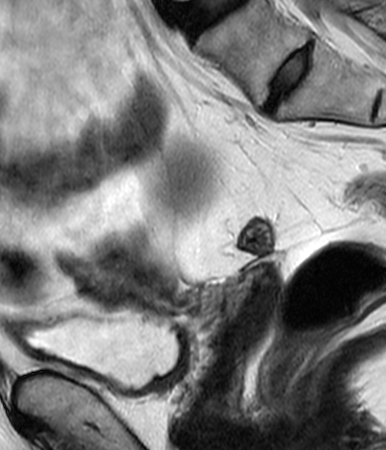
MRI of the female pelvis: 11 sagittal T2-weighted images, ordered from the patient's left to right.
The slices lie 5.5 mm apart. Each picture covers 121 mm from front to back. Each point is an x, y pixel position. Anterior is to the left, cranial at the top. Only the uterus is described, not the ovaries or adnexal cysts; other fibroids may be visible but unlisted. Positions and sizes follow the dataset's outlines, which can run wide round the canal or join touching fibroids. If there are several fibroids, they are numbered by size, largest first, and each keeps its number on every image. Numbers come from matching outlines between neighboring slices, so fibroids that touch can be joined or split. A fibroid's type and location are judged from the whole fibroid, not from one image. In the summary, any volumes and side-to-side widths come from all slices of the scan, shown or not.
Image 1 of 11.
Level: through the left lateral part of the uterus. Points: myometrium (181, 178).
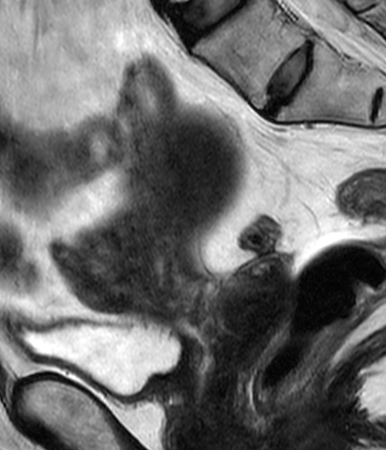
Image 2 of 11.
This image runs through the left lateral part of the uterus. One myoma is recorded on this image. Myoma 1: 38 x 30 mm, in the posterior uterine body. Points: myometrium (122, 265), myoma 1 (190, 166).
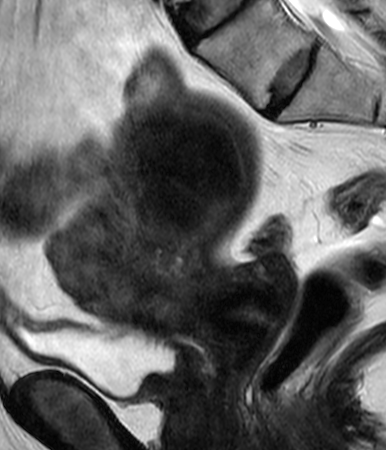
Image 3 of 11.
The slice passes through the cervix and its canal but beside the endometrium. At least one myoma is seen. Myoma 1: 41 x 36 mm, intramural/subserosal, in the posterior body. Points: myometrium (119, 266), endocervical canal (246, 313), myoma 1 (185, 170).
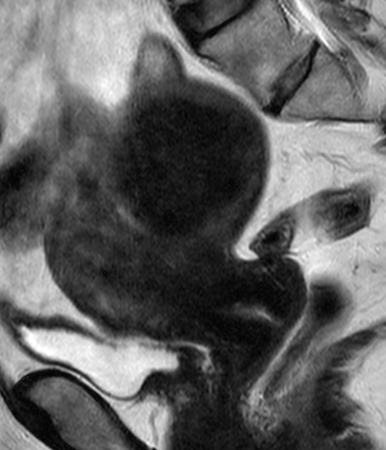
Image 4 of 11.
This image runs through the cervix and its canal but beside the endometrium. At least one myoma is seen. Myoma 1: 45 x 44 mm, intramural/subserosal, in the posterior body. Points: myometrium (97, 254), endocervical canal (260, 313), myoma 1 (180, 165).
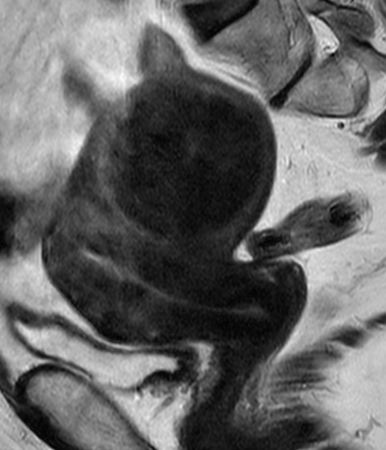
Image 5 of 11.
This image runs along the endocervical canal and up the endometrial canal. At least two myomas are seen. Myoma 1: 52 x 50 mm, intramural/subserosal, in the posterior uterine body, heterogeneous T2 signal. Myoma 2: 13 x 6 mm, in the anterior body just above the isthmus. Points: myometrium (86, 216), endometrial canal (116, 272), myoma 1 (181, 159), myoma 2 (120, 321).
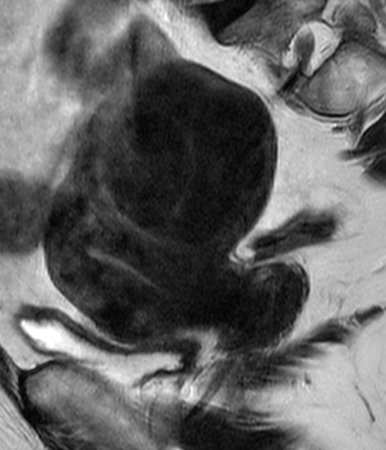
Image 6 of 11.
The plane lies through the endometrial canal. At least two myomas are seen. Myoma 1: 60 x 58 mm, intramural/subserosal, in the posterior uterine body, heterogeneous T2 signal. Myoma 2: 23 x 15 mm, intramural/subserosal, low in the anterior body, near the isthmus, heterogeneous T2 signal. The endometrium is about 3 mm thick on this image. Points: myometrium (199, 289), endometrial canal (93, 253), myoma 1 (181, 151), myoma 2 (127, 322).
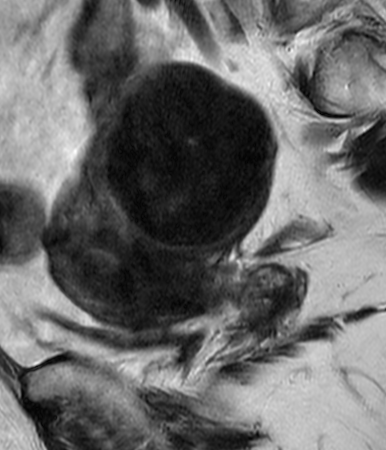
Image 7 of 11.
The slice passes through the edge of the endometrial canal. At least one myoma is seen. Myoma 1: 57 x 53 mm, intramural/subserosal, in the posterior uterine body. Myoma 1 bulges the serosal contour. Points: myometrium (154, 284), endometrial canal (107, 255), myoma 1 (186, 158).
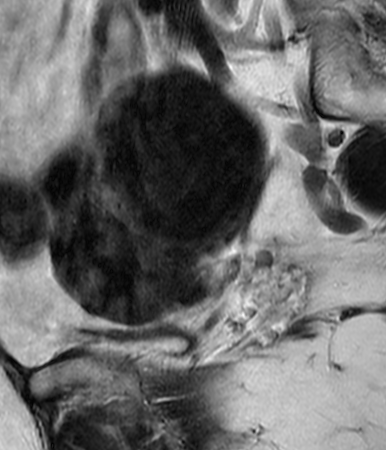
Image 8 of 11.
The plane lies through the right lateral part of the uterus, away from the endometrium. At least two myomas are seen. Myoma 1: 54 x 50 mm, intramural/subserosal, in the posterior uterine body. Myoma 3: 18 x 13 mm, intramural, at the posterior fundus, T2 hypointense to the myometrium. Points: myometrium (111, 265), myoma 1 (183, 155), myoma 3 (69, 175).
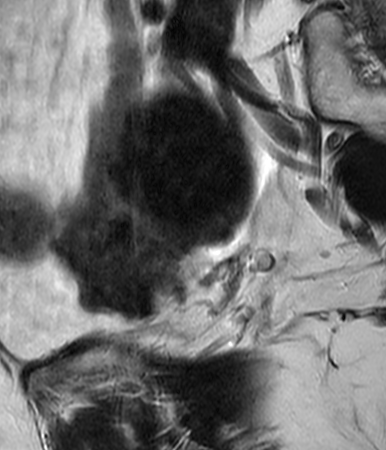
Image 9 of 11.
The plane lies through the right lateral part of the uterus. At least one myoma is seen. Myoma 1: 45 x 42 mm, intramural/subserosal, in the posterior body. Points: myometrium (123, 257), myoma 1 (172, 160).
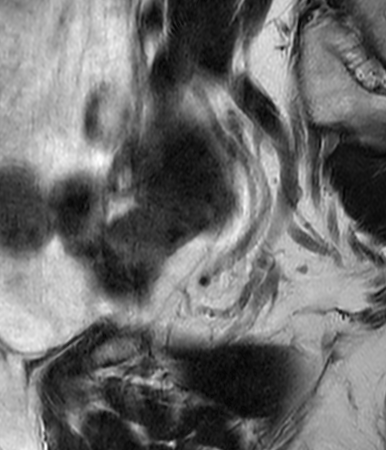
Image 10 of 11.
The plane lies through the right lateral part of the uterus. One myoma is recorded on this image. Myoma 1: 26 x 24 mm, in the posterior body. Points: myometrium (129, 252), myoma 1 (181, 167).
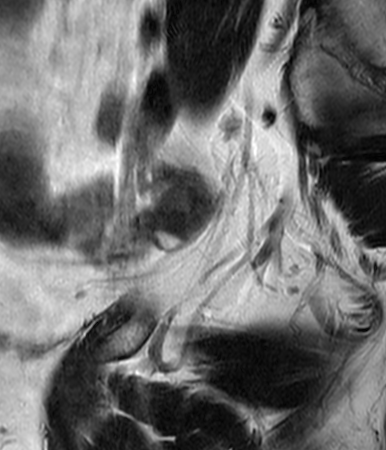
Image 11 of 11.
Level: through the right lateral part of the uterus, away from the endometrium. Points: myometrium (183, 202).
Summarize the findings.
- The uterus lies anteverted.
- Uterine size with any fibroids: about 92 x 84 x 60 mm, 200 mL.
- There are at least three myomas.
- Myoma 1, the largest (image 6): 60 x 58 x 50 mm, intramural/subserosal, in the posterior body, heterogeneous T2 signal.
- Myoma 2 (image 6): 23 x 15 mm, intramural/subserosal, low in the anterior body, near the isthmus, heterogeneous T2 signal.
- Myoma 3 (image 8): 18 x 13 mm, intramural, at the posterior fundus, T2 hypointense to the myometrium.
- Total myoma volume is about 76 mL.